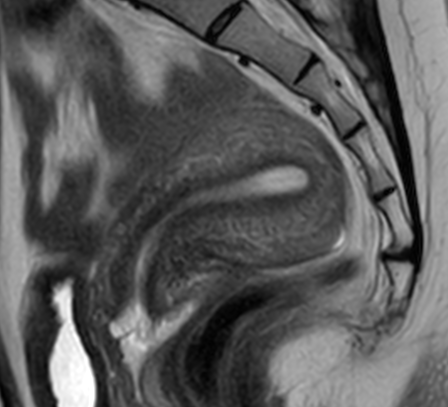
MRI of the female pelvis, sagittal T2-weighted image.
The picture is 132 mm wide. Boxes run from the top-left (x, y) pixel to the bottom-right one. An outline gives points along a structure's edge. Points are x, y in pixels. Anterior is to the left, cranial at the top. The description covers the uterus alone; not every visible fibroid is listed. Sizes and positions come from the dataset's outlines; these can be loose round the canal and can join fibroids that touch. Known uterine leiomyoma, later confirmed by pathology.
The plane lies through the endometrial and endocervical canals. Retroverted uterus. The endometrium is about 7 mm thick on this image.
Whole uterus: box (81, 108) to (342, 337).
The endometrial and endocervical canal is seen at outline 281,167 300,169 308,177 310,187 302,194 216,199 170,216 154,243 145,278 143,320 133,325 123,320 123,305 132,292 138,255 147,236 160,219 206,192.